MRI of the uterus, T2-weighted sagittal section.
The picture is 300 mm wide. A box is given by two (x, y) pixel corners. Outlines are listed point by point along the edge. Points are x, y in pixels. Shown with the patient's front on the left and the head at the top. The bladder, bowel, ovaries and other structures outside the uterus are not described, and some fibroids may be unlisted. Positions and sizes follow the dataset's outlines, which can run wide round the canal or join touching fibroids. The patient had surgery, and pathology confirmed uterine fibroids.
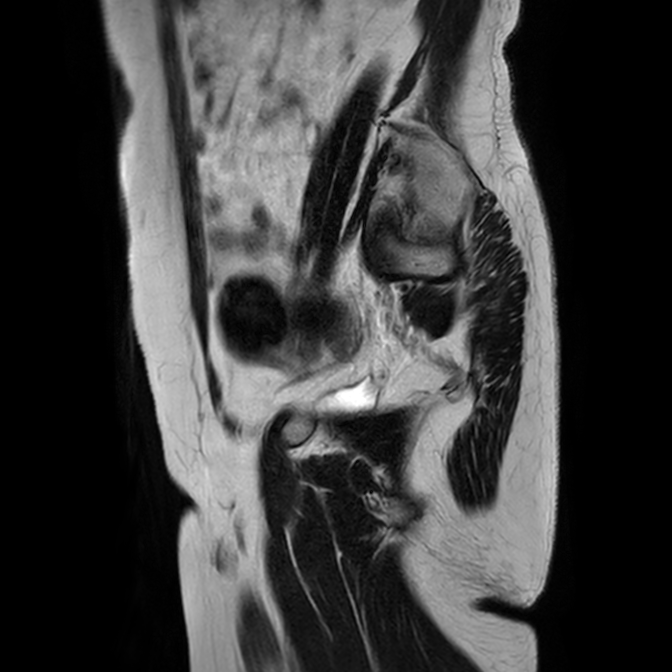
The slice passes through the lateral part of the uterus. This slice shows at least two myomas. Myoma 1 at (252, 315): 36 x 30 mm, intramural/subserosal. Myoma 2 at (312, 318): 24 x 20 mm. Both are hypointense to the myometrium on T2. Myoma 1 bulges the serosal contour.